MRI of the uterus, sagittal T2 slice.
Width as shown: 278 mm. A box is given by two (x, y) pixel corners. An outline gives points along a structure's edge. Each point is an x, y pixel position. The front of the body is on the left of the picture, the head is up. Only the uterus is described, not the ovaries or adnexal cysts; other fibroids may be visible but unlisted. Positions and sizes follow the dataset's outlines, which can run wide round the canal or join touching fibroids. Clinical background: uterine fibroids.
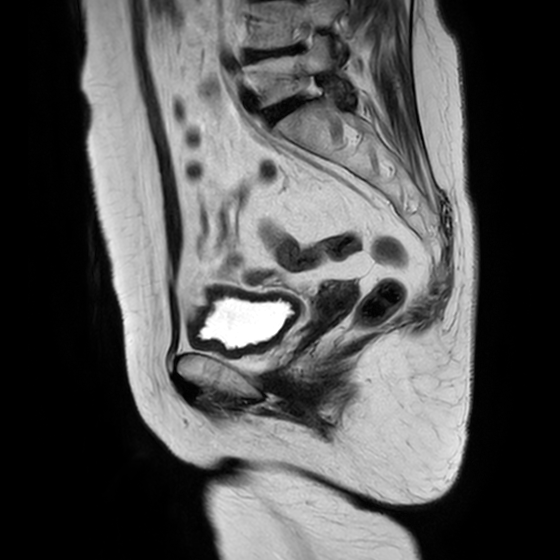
The slice passes through the cervix.
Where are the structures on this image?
The cervix is seen at outline (324, 281) (349, 282) (356, 288) (356, 295) (350, 307) (337, 311) (328, 320) (321, 317) (315, 303) (320, 285).